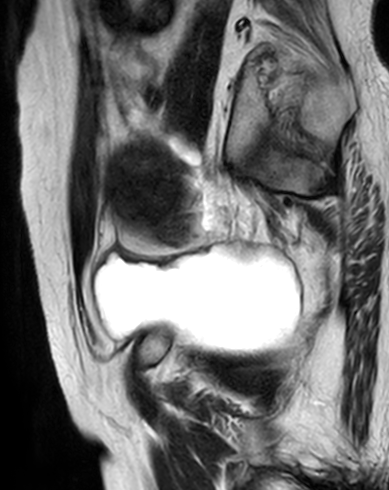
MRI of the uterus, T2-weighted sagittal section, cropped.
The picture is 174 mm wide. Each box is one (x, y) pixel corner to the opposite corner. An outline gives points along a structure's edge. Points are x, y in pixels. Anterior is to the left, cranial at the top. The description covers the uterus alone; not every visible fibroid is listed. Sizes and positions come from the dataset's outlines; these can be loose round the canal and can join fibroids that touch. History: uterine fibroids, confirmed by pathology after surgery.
Findings: The slice passes through the lateral part of the uterus, away from the endometrium. There is a 38 x 32 mm leiomyoma. It is larger on neighboring slices. On T2 it is hypointense relative to the myometrium.
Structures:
- Whole uterus: box (107, 131) to (205, 247)
- Leiomyoma: box (107, 141) to (177, 223)
Impression: Uterine leiomyoma, 38 x 32 mm in this plane.